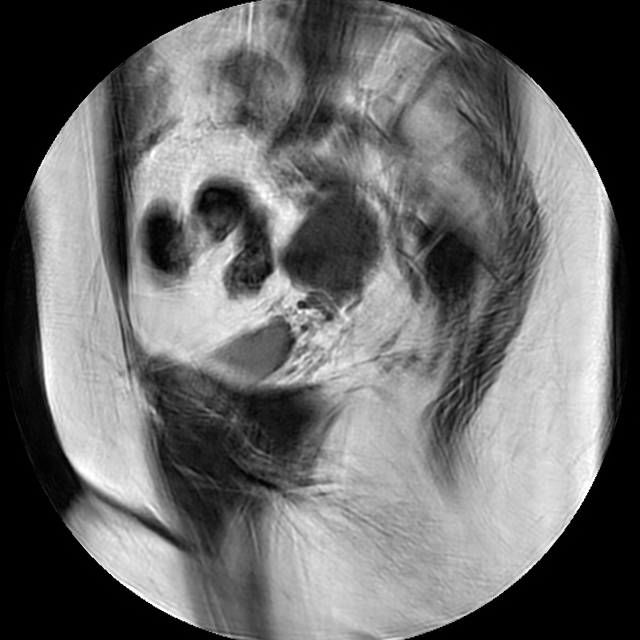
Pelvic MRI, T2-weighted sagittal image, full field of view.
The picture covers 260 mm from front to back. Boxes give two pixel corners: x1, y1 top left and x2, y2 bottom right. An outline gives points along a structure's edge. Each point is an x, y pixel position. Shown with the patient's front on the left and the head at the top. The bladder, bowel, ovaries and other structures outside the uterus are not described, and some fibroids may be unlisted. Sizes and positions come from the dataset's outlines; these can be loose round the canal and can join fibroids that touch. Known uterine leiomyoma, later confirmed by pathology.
This image runs through the lateral part of the uterus, away from the endometrium. An intramural fibroid at (304, 262) measures 1.7 x 1.2 cm. On T2 it is hypointense relative to the myometrium.